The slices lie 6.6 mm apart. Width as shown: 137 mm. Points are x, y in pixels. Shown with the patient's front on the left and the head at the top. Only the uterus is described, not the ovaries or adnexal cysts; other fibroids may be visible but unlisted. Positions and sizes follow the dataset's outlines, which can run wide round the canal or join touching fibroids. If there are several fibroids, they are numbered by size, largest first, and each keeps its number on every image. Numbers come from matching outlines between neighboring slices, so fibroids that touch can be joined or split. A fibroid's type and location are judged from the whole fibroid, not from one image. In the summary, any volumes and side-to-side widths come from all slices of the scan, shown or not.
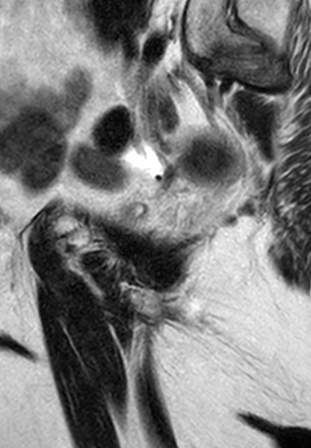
MRI of the uterus: 11 sagittal T2-weighted images, ordered from the patient's left to right.
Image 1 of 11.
The slice passes through the left lateral part of the uterus, away from the endometrium. This slice shows at least two myomas. Myoma 1: 2.1 x 1.7 cm, intramural, in the posterior body. Myoma 3: 2.1 x 1.6 cm. Both are T2 hypointense to the myometrium. Myoma 3 is larger on neighboring slices. Points: myometrium (186, 136), myoma 1 (208, 158), myoma 3 (112, 132).
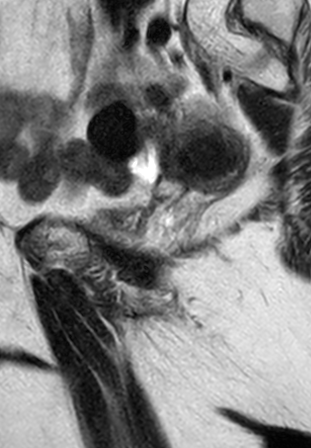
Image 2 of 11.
The slice passes through the left lateral part of the uterus, away from the endometrium. At least two myomas are seen. Myoma 1: 2.7 x 2.0 cm, intramural, in the posterior body. Myoma 3: 2.6 x 2.2 cm. Both are T2 hypointense to the myometrium. Points: myometrium (174, 137), myoma 1 (208, 156), myoma 3 (111, 131).
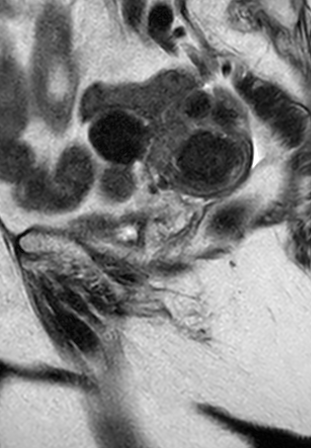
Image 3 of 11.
The slice passes through the left lateral part of the uterus, away from the endometrium. This slice shows at least four myomas. Myoma 1: 3.0 x 2.3 cm, intramural, in the posterior body. Myoma 3: 2.7 x 2.4 cm, subserosal, off the anterior body. Myoma 4: 1.5 x 1.4 cm, in the fundus. Myoma 8: 1.3 x 1.1 cm, intramural, in the fundus. All are T2 hypointense to the myometrium. Points: myometrium (173, 128), myoma 1 (207, 157), myoma 3 (116, 136), myoma 4 (196, 105), myoma 8 (223, 115).
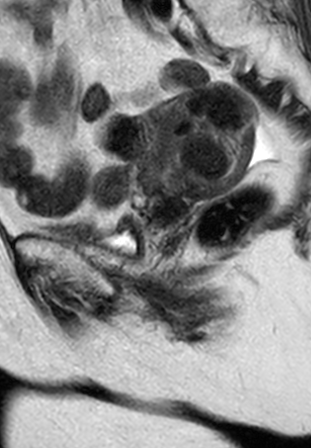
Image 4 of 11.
The slice passes through the left lateral part of the uterus. Three myomas are recorded on this image. Myoma 1: 3.1 x 1.8 cm, in the posterior body. Myoma 3: 2.2 x 1.9 cm, subserosal, off the anterior body. Myoma 4: 2.9 x 2.2 cm, intramural/subserosal, at the fundus. All are T2 hypointense to the myometrium. Points: myometrium (162, 189), myoma 1 (205, 155), myoma 3 (122, 134), myoma 4 (220, 103).
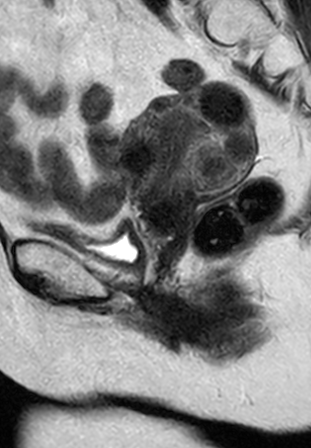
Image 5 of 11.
The slice passes through the endometrial canal. At least five myomas are seen. Myoma 1: 2.3 x 2.2 cm, intramural, in the posterior uterine body. Myoma 4: 2.4 x 1.9 cm, intramural/subserosal, in the fundus, T2 hypointense to the myometrium. Myoma 5: 1.5 x 1.4 cm, low in the anterior body, near the isthmus, T2 hypointense to the myometrium. Myoma 6: 1.7 x 1.2 cm, intramural, at the posterior fundus, T2 hypointense to the myometrium. Myoma 9: 1.0 x 0.9 cm, intramural/subserosal, at the anterior fundus. The distance from myoma 1 to the endometrium is 8 mm. Points: myometrium (164, 205), endometrial canal (181, 120), myoma 1 (208, 169), myoma 4 (223, 106), myoma 5 (135, 158), myoma 6 (239, 148), myoma 9 (160, 104).
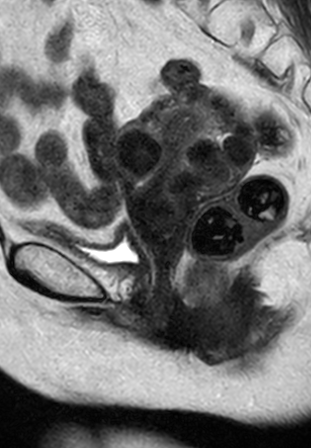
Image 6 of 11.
This image runs through the myometrium, at the margin of the endometrial canal. At least five myomas are seen. Myomas 1 and 7: 3.2 x 2.5 cm together, as they touch, T2 hypointense to the myometrium. Myoma 4: 8 x 6 mm, in the fundus. Myoma 5: 2.2 x 2.0 cm, low in the anterior body, near the isthmus, T2 hypointense to the myometrium. Myoma 6: 2.1 x 1.5 cm, intramural, in the posterior fundus, T2 hypointense to the myometrium. Points: myometrium (153, 211), endometrial canal (186, 118), myomas 1 and 7 (204, 161), myoma 4 (218, 101), myoma 5 (139, 152), myoma 6 (239, 151).
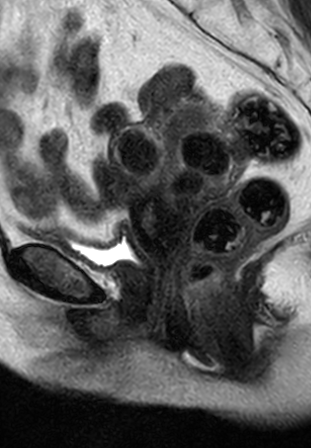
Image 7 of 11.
The slice passes through the cervix and its canal but beside the endometrium. Three myomas are recorded on this image. Myoma 1: 2.5 x 1.7 cm, intramural, in the posterior uterine body. Myoma 5: 2.2 x 1.9 cm, low in the anterior body, near the isthmus. Myoma 7: 1.5 x 1.2 cm, intramural, in the posterior body just above the isthmus. All are hypointense to the myometrium on T2. Points: myometrium (187, 112), endocervical canal (148, 217), myoma 1 (202, 152), myoma 5 (139, 154), myoma 7 (185, 183).
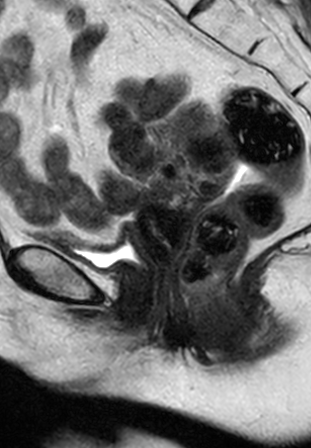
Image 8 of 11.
The slice passes through the endocervical canal, with the endometrium out of plane. This slice shows at least four myomas. Myoma 1: 2.3 x 1.6 cm, intramural, in the posterior uterine body, T2 hypointense to the myometrium. Myoma 5: 2.6 x 1.7 cm, low in the anterior body, near the isthmus, T2 hypointense to the myometrium. Myoma 10: 1.1 x 0.7 cm, intramural, in the posterior body just above the isthmus, T2 hypointense to the myometrium. Myoma 11: 10 x 8 mm, intramural. Points: myometrium (174, 205), endocervical canal (part 1) (154, 224), endocervical canal (part 2) (188, 326), myoma 1 (206, 153), myoma 5 (129, 139), myoma 10 (206, 187), myoma 11 (168, 171).
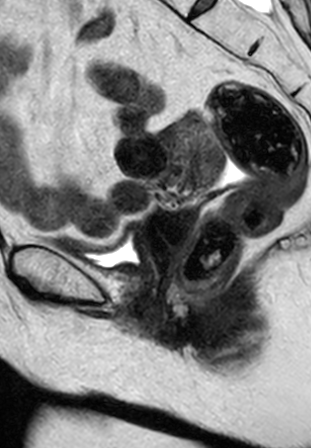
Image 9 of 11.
The plane lies through the endocervical canal, with the endometrium out of plane. At least one myoma is seen. Myoma 5: 2.5 x 2.2 cm, in the anterior body just above the isthmus, T2 hypointense to the myometrium. Points: myometrium (194, 161), endocervical canal (173, 249), myoma 5 (142, 156).
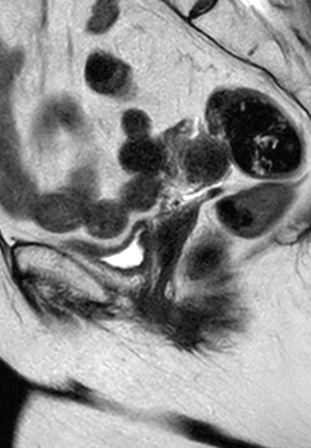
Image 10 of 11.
This image runs through a fibroid, away from the endometrium. Two myomas are recorded on this image. Myoma 2: 2.3 x 2.3 cm, in the posterior uterine body. Myoma 5: 2.3 x 1.8 cm, low in the anterior body, near the isthmus, T2 hypointense to the myometrium. Points: myoma 2 (204, 158), myoma 5 (148, 156).
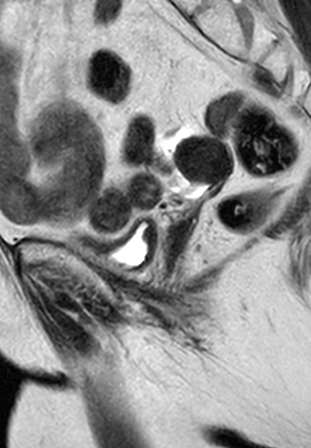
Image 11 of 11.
The plane lies through a fibroid, away from the endometrium. One myoma is recorded on this image. Myoma 2: 2.9 x 2.4 cm, in the posterior body, T2 hypointense to the myometrium. Points: myoma 2 (200, 160).
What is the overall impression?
11 myomas are numbered. Myoma 1, the largest (image 3): 3.0 x 2.3 cm, intramural, in the posterior uterine body, T2 hypointense to the myometrium. Myoma 2 (image 11): 2.9 x 2.4 cm, in the posterior body, T2 hypointense to the myometrium. Myoma 3 (image 3): 2.7 x 2.4 x 2.6 cm, subserosal, off the anterior body, T2 hypointense to the myometrium. The myomas together take up about 55 mL. Pathology after surgery confirmed uterine fibroids.